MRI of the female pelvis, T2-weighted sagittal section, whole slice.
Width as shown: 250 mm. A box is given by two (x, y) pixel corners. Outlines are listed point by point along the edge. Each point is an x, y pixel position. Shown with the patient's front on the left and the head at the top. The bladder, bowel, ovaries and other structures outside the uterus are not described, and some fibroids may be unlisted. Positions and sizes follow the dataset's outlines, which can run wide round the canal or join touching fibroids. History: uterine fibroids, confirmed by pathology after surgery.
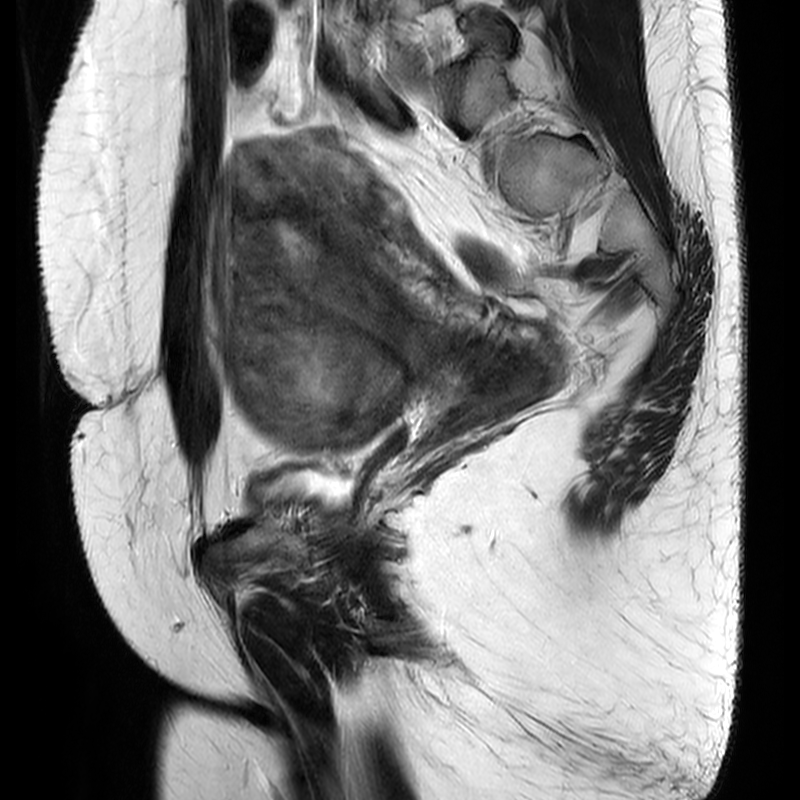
Level: through the body of the uterus and its endometrium. There is a 4.0 x 3.2 cm fibroid in the anterior body just above the isthmus. It is larger on neighboring slices.